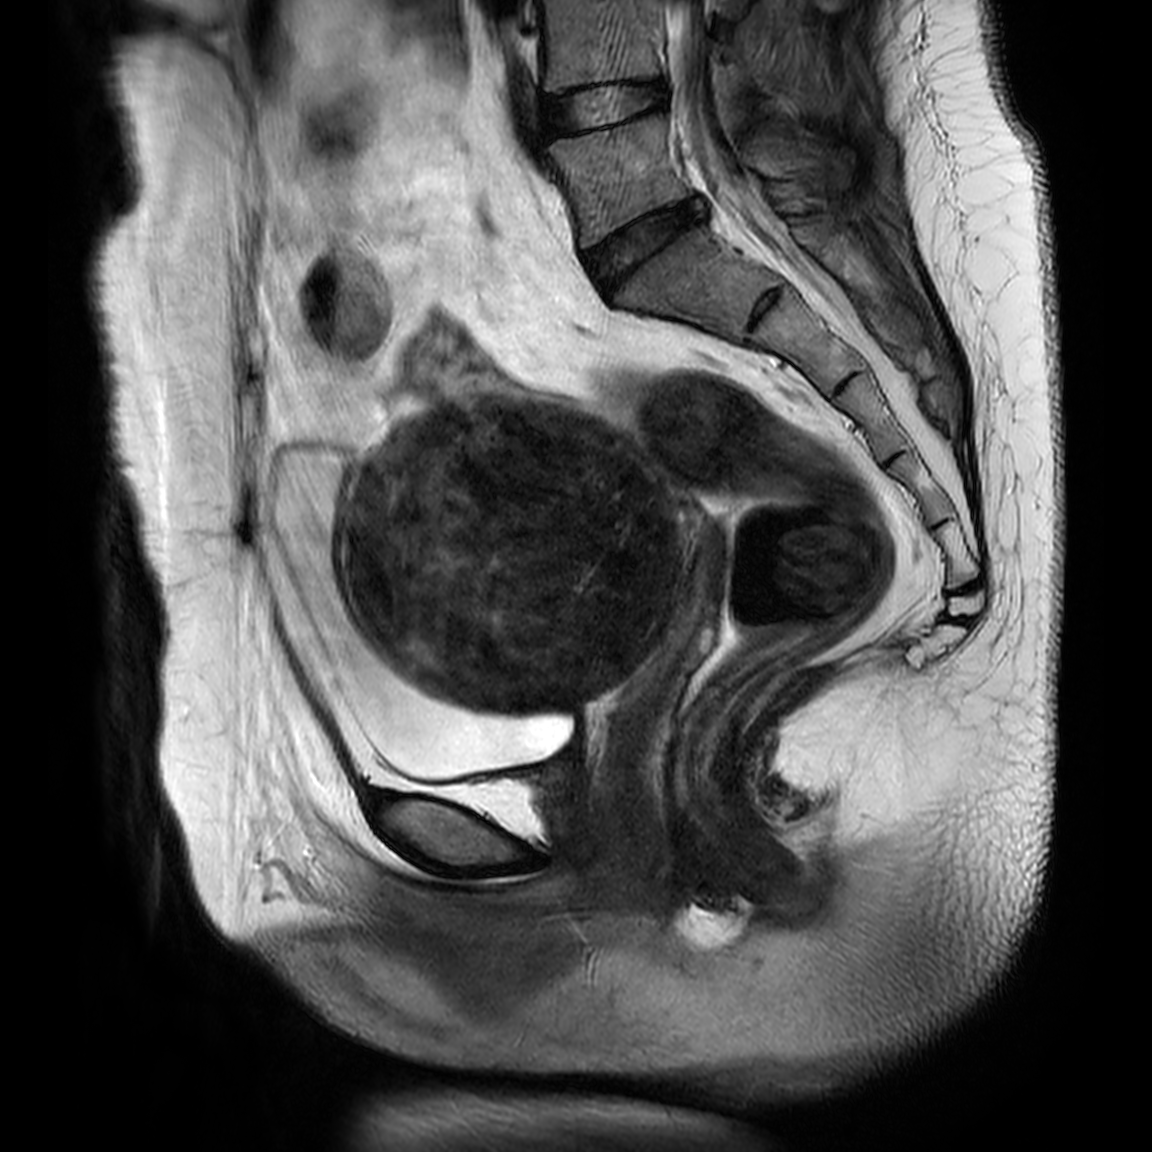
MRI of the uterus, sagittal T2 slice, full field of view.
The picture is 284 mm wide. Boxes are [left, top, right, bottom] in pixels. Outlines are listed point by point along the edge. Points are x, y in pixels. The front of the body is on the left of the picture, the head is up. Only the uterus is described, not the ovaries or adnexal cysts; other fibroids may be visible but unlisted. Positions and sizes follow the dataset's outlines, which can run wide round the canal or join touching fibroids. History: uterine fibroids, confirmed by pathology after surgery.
Findings: Level: through the lateral part of the uterus, away from the endometrium. A leiomyoma measures 8.7 x 7.7 cm. On T2 it is hypointense relative to the myometrium.
Impression: Uterine leiomyoma, 8.7 x 7.7 cm in this plane.